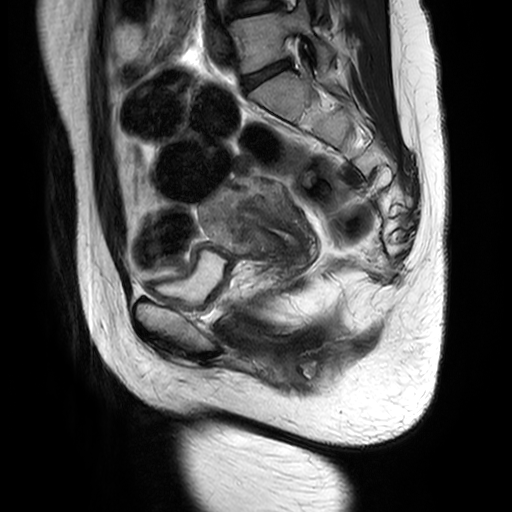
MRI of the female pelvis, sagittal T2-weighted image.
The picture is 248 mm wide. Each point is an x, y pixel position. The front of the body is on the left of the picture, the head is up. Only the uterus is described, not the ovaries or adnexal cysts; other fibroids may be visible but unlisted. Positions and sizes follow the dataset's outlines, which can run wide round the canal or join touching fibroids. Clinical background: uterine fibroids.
Level: through the edge of the endometrial canal. A 1.3 x 1.2 cm subserosal myoma is seen off the fundus. On T2 it is hypointense relative to the myometrium.
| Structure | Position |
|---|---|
| myometrium | (221, 217) |
| canal at the isthmus | (292, 241) |
| endometrial canal | (246, 215) |
| myoma | (244, 166) |